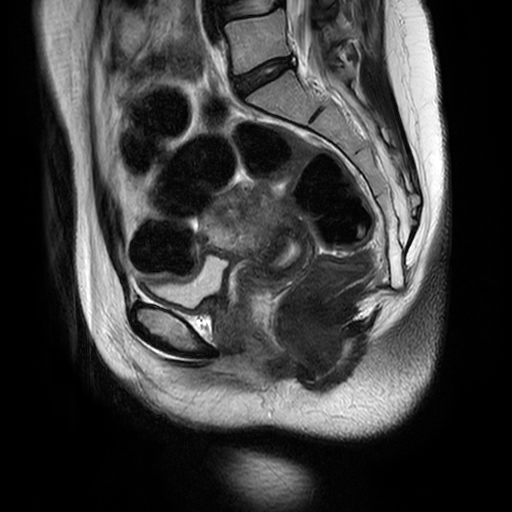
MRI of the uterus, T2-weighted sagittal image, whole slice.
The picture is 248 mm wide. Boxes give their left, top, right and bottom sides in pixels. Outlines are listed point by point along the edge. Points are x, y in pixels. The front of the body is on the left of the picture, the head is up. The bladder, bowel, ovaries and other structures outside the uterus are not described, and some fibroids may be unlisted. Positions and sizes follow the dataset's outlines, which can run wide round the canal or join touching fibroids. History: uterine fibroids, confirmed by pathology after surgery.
This image runs through the endocervical canal and the edge of the endometrial canal. There is a 7 x 6 mm subserosal myoma off the anterior fundus at (201, 238). It is mostly exophytic.